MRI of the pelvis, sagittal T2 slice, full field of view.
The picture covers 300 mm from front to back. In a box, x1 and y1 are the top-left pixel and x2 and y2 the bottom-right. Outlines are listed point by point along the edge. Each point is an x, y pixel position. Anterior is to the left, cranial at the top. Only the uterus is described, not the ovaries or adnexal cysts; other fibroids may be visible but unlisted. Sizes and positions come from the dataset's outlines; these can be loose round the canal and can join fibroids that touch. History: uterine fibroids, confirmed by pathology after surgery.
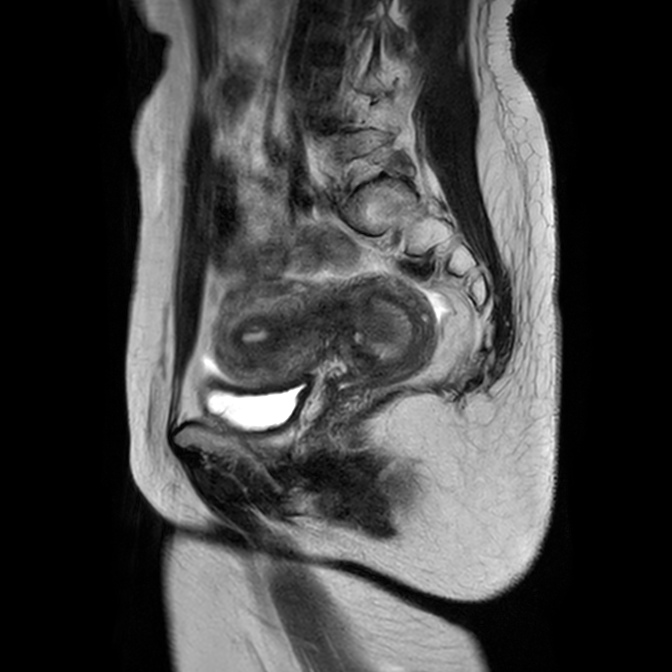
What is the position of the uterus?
The uterus is anteverted.
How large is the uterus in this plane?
The uterus is 102 x 51 mm on this image, fibroids included.
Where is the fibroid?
Box x1=353 y1=300 x2=397 y2=343.
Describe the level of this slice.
The plane lies along the endocervical canal and up the endometrial canal.